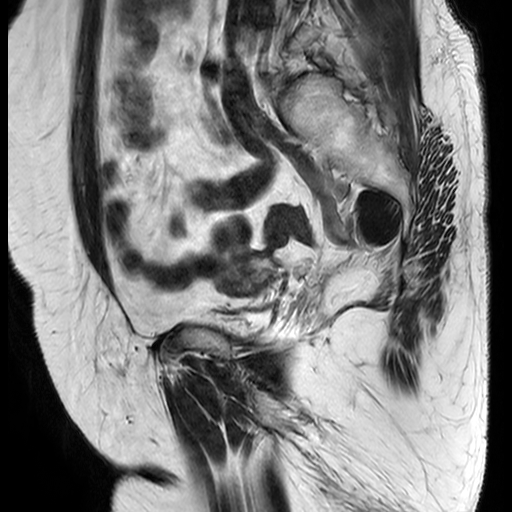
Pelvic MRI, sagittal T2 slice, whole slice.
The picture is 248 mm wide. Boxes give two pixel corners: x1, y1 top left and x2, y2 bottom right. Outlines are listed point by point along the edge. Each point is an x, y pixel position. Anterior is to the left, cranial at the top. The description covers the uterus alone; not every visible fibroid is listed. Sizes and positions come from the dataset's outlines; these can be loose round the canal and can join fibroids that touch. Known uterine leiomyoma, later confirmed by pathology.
The plane lies through the lateral part of the uterus, away from the endometrium.
Positions:
- Uterus with any fibroids: box x1=215 y1=249 x2=279 y2=296